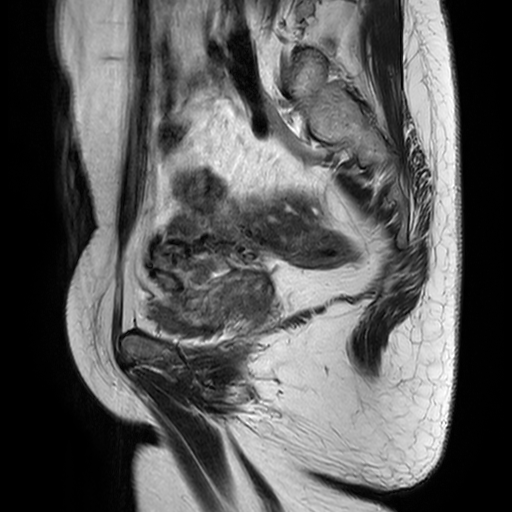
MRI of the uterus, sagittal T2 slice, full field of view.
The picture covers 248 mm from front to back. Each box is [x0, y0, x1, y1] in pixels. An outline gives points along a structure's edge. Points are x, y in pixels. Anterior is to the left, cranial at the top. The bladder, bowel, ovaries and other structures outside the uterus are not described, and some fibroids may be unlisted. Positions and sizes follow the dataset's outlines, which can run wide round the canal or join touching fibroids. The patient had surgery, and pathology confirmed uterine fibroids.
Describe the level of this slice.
Level: through the lateral part of the uterus.
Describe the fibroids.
A 3.1 x 2.7 cm fibroid is seen. This slice cuts it off-center. It is heterogeneous on T2, with areas of lower and higher signal.
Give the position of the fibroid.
Box [266, 186, 324, 238].